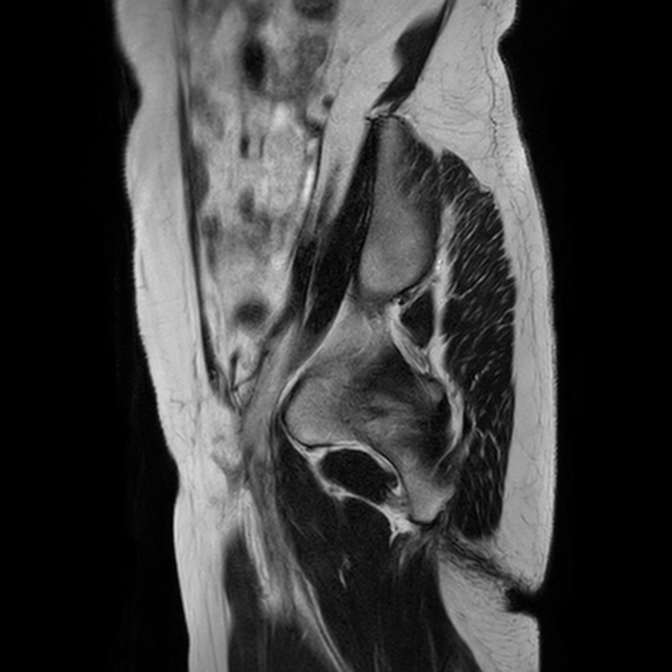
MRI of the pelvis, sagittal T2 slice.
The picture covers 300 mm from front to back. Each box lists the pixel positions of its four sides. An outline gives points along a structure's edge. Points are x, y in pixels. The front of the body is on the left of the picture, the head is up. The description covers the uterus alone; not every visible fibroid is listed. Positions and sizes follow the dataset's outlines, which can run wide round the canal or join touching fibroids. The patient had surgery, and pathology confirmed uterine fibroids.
This image runs through a fibroid, away from the endometrium. A 1.5 x 1.3 cm myoma is seen at (250, 313). This slice cuts it off-center.